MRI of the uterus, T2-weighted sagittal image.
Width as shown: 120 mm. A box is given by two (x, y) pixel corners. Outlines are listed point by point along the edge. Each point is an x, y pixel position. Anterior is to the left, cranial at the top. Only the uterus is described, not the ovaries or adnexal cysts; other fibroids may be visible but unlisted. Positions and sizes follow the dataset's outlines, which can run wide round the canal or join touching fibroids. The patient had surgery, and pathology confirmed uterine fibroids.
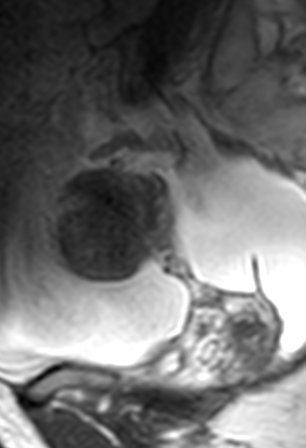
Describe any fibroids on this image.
A fibroid measures 5.3 x 4.4 cm.
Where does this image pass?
The plane lies through fibroid tissue at the edge of the uterus.
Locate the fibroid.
Box (56, 165)-(168, 281).